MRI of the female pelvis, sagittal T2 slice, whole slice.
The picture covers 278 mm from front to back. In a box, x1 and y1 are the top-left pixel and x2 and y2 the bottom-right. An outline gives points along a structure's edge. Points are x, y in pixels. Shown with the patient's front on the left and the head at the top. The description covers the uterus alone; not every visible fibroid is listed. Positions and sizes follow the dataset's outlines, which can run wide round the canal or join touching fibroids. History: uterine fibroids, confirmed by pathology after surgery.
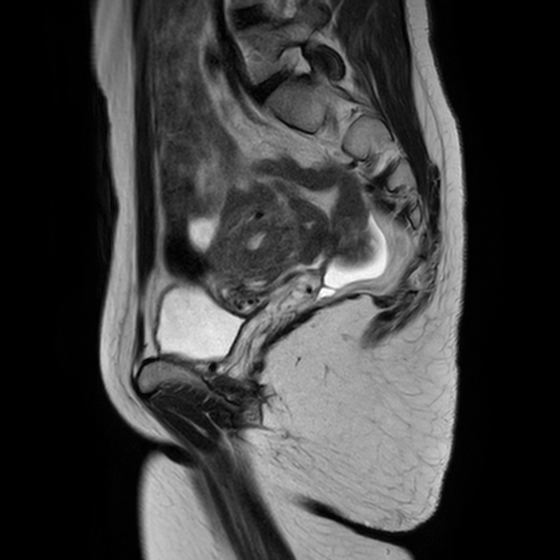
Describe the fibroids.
A myoma at (353, 242) measures 2.9 x 2.8 cm. This slice cuts it off-center. It is heterogeneous on T2, with areas of lower and higher signal.
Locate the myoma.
Box x1=324 y1=216 x2=380 y2=269.
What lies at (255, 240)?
Endometrium.
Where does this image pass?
Level: through the body of the uterus and its endometrium.